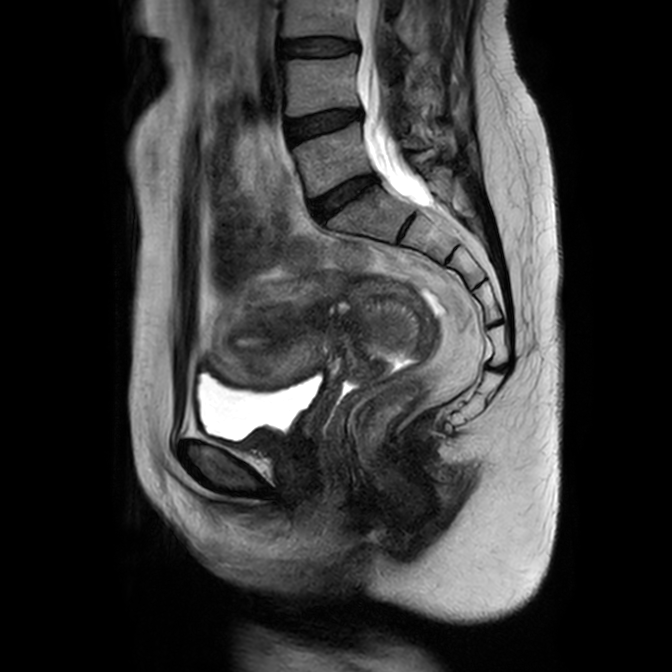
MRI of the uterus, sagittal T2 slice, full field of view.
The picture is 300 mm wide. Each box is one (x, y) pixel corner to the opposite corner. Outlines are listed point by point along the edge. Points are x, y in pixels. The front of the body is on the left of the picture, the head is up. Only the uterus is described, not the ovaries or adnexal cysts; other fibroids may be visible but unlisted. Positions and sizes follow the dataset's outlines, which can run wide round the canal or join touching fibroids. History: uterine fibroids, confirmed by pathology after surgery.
Findings: This image runs along the endocervical canal and up the endometrial canal. Anteverted uterus. The uterus is 101 x 52 mm on this image, fibroids included. A fibroid at (390, 330) measures 25 x 21 mm. It is about isointense to the myometrium on T2.
Impression: Uterine fibroid, 25 x 21 mm in this plane.